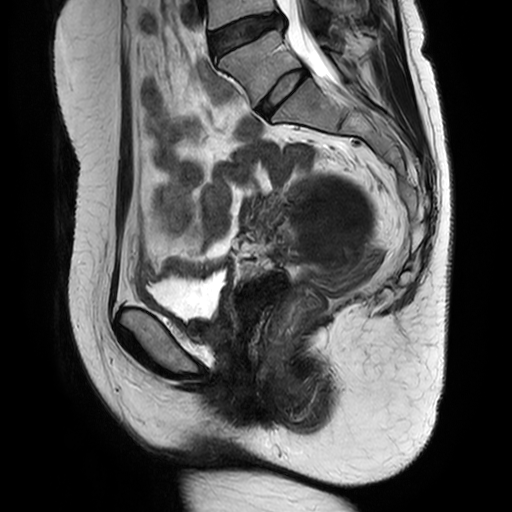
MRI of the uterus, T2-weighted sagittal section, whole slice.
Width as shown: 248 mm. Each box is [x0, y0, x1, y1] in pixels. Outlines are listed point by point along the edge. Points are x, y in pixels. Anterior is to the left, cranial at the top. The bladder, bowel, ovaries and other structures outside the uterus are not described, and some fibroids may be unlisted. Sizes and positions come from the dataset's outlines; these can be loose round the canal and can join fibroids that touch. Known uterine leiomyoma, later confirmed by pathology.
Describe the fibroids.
A 4.8 x 4.6 cm fibroid is seen. This slice cuts it off-center. It is T2 isointense to the myometrium.
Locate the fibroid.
Box [286, 176, 374, 270].
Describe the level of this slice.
This image runs through the lateral part of the uterus.